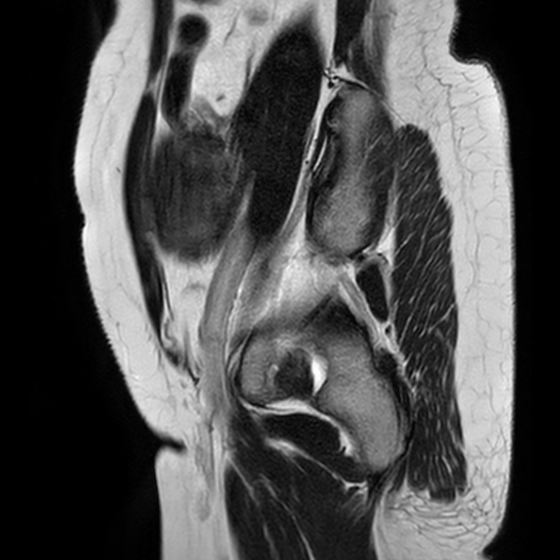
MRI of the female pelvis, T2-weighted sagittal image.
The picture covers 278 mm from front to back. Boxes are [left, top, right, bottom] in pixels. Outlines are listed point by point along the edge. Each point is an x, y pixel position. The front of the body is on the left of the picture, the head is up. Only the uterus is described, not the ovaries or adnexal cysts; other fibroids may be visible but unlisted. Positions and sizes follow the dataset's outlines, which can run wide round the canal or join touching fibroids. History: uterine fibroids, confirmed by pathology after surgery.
The plane lies through the lateral part of the uterus, away from the endometrium. A fibroid measures 47 x 34 mm. It is larger on neighboring slices.
The whole uterus lies at box [151, 132, 239, 258].
The fibroid occupies box [168, 152, 233, 237].